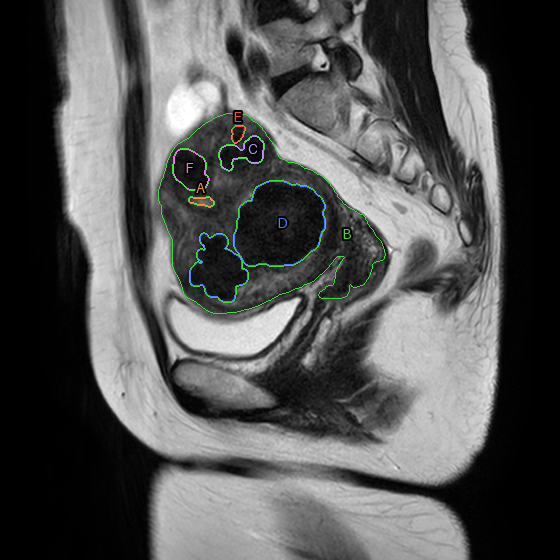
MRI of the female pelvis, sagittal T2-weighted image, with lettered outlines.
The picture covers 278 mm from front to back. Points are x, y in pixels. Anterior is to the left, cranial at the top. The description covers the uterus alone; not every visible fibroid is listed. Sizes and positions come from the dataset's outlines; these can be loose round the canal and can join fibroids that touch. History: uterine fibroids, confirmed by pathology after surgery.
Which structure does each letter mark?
A: endometrium
B: myometrium
C: leiomyoma 3
D: leiomyoma 1
E: leiomyoma 4
F: leiomyoma 2
The slice passes through the body of the uterus and its endometrium. This slice shows at least four leiomyomas. Leiomyoma 1 at (283, 223): 7.8 x 4.3 cm, T2 hypointense to the myometrium. Leiomyoma 2 at (189, 168): 2.3 x 1.7 cm, in the posterior fundus, T2 hypointense to the myometrium. Leiomyoma 3 at (253, 149): 2.4 x 1.7 cm, in the posterior uterine body, T2 hypointense to the myometrium. Leiomyoma 4 at (238, 131): 10 x 6 mm, intramural, in the posterior body just below the fundus.